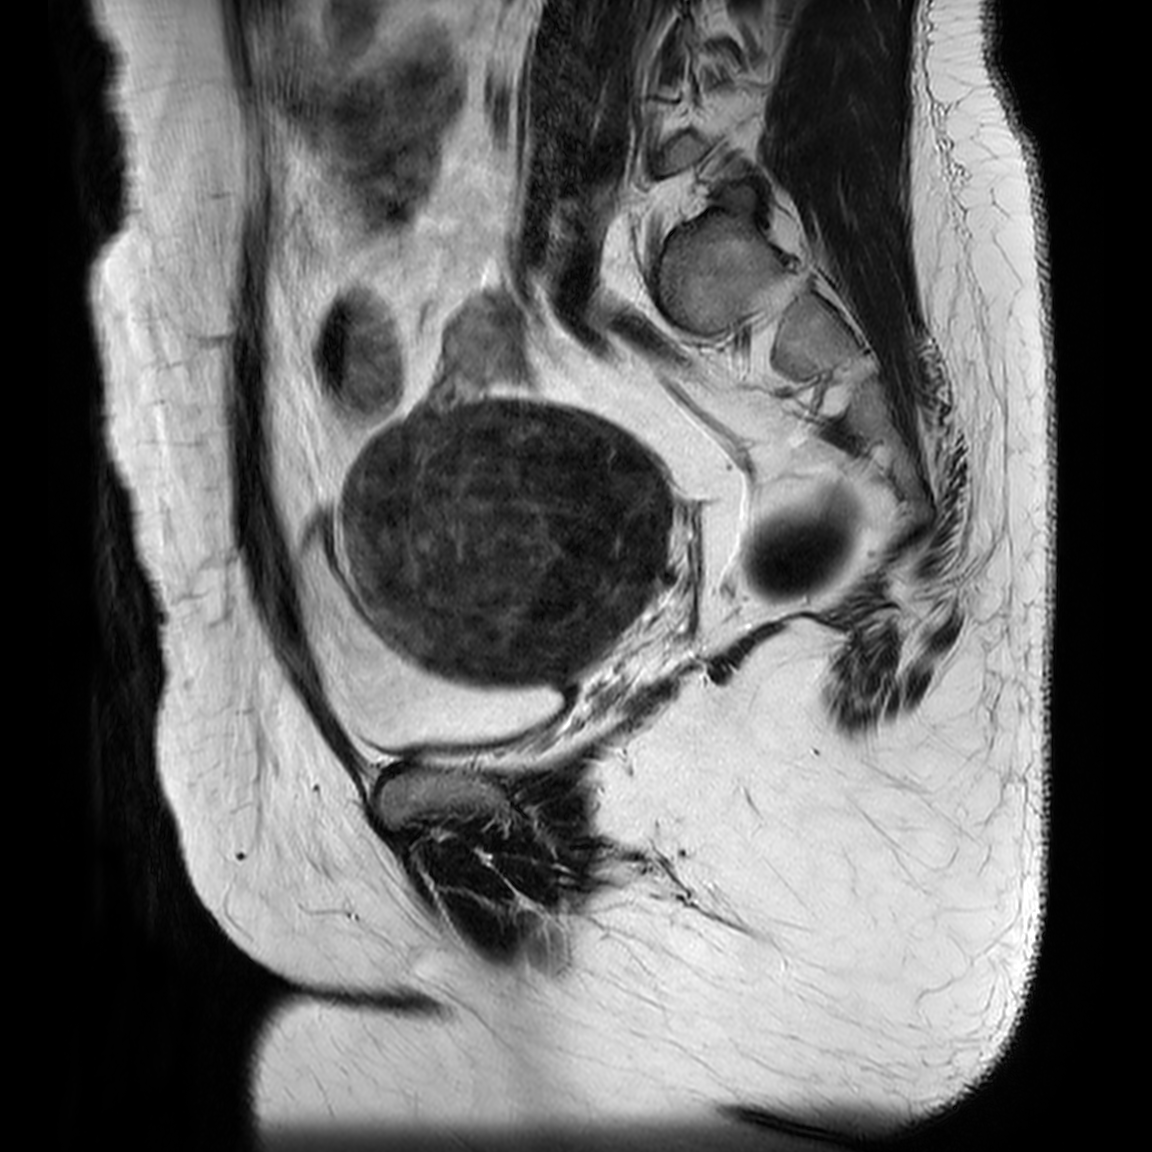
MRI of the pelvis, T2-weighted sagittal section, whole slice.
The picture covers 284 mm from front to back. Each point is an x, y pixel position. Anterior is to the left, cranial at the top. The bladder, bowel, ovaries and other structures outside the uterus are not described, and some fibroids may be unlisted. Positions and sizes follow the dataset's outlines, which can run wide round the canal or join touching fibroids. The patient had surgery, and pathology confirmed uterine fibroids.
Findings: Level: through a fibroid, away from the endometrium. An 8.3 x 7.2 cm myoma is seen. It is T2 hypointense to the myometrium.
Structures:
- Myoma: (506, 545)
Impression: Uterine myoma, 8.3 x 7.2 cm in this plane.